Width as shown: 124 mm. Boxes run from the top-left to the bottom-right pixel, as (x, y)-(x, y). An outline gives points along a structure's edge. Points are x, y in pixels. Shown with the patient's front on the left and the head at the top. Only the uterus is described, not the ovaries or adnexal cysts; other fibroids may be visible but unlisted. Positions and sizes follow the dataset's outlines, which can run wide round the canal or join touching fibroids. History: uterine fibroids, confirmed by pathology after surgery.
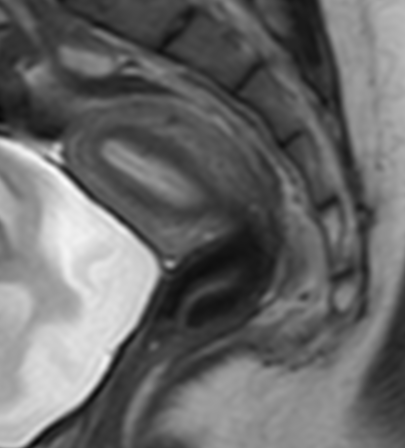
MRI of the pelvis, sagittal T2-weighted image.
Level: through the endometrial and endocervical canals. The uterus lies anteverted. A 4 x 4 mm intramural myoma is seen in the posterior uterine body. Endometrial thickness is about 8 mm here.
[{"name": "whole uterus", "at": "box (67, 104)-(275, 337)"}, {"name": "endometrium", "at": "outline (109, 139) (119, 139) (146, 159) (183, 176) (200, 193) (200, 200) (178, 205) (159, 196) (102, 154) (99, 146)"}, {"name": "endocervical canal", "at": "outline (235, 265) (240, 265) (235, 279) (223, 289) (203, 294) (188, 309) (186, 321) (178, 324) (178, 311) (186, 294) (198, 282)"}, {"name": "myoma", "at": "box (165, 113)-(177, 125)"}]